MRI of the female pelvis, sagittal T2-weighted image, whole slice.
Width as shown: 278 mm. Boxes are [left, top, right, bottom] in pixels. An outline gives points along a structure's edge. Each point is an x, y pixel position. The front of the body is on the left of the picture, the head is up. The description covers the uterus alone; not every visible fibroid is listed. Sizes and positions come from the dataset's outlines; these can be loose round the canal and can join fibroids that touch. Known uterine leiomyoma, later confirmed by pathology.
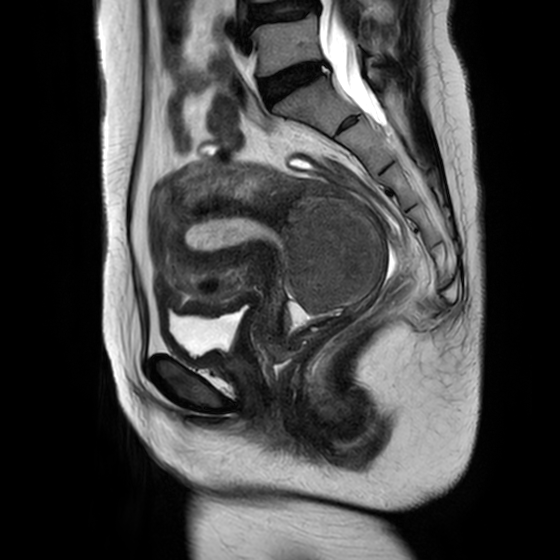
The plane lies through the endometrial and endocervical canals. The uterus is anteverted. This slice shows at least two fibroids. Fibroid 1 at (334, 255): 61 x 54 mm, transmural (submucosal/subserosal), in the posterior uterine body. Fibroid 2 at (208, 287): 12 x 8 mm, intramural, in the anterior uterine body, T2 hypointense to the myometrium. Fibroid 1 takes up nearly the full thickness of the myometrium, from endometrium to serosa. There are nabothian cysts, up to 4 mm.